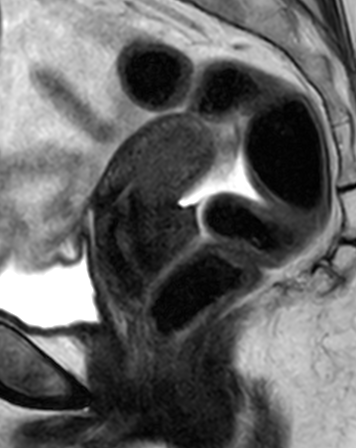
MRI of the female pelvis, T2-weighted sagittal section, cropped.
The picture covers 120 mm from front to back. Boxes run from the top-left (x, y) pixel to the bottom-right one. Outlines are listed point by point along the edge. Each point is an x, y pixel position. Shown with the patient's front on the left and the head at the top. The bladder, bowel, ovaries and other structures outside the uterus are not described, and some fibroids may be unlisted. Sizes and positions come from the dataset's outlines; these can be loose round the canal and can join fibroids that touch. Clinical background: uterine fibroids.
Level: through the cervix and its canal but beside the endometrium.
Uterus with any fibroids: outline 174,112 192,117 212,136 212,161 177,196 181,206 193,205 196,236 153,274 139,307 130,307 102,271 86,201 118,145 149,120.
The endocervical canal occupies outline 128,183 133,254 140,267 153,274 153,279 145,289 118,242 118,208 112,205.